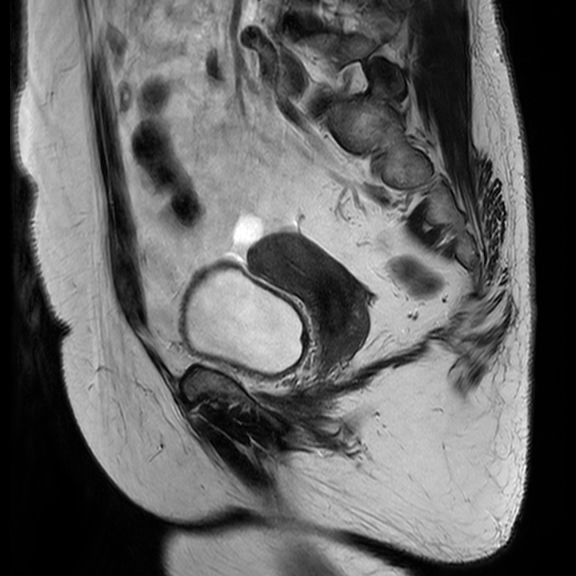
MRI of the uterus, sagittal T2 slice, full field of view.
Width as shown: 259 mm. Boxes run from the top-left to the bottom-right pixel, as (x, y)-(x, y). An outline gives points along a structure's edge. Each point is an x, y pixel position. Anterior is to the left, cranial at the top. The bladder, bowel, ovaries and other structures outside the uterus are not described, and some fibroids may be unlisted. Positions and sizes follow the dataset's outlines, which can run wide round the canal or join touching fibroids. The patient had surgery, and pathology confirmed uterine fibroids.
Level: through the endocervical canal and the edge of the endometrial canal. An intramural/subserosal fibroid in the anterior fundus measures 1.0 x 0.6 cm. It is larger on neighboring slices.
[{"name": "whole uterus", "at": "outline (281, 235) (309, 239) (349, 270) (367, 313) (367, 330) (359, 345) (339, 353) (325, 351) (303, 303) (252, 271) (248, 251) (265, 238)"}, {"name": "endocervical canal", "at": "box (331, 301)-(340, 322)"}, {"name": "endometrium", "at": "outline (285, 258) (303, 272) (304, 275) (287, 262) (285, 260)"}, {"name": "fibroid", "at": "box (247, 249)-(260, 270)"}]